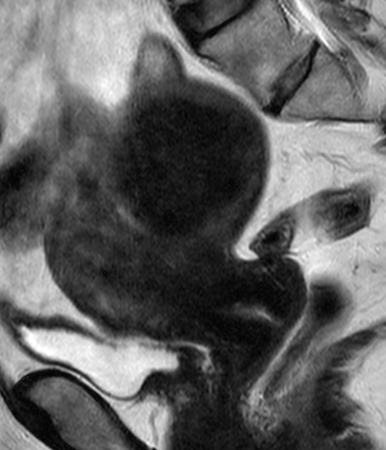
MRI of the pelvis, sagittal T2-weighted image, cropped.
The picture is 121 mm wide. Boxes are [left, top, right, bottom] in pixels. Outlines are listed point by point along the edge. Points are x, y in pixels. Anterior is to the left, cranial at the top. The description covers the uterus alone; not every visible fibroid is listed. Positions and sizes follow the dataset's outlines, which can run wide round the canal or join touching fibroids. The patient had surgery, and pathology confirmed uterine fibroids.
Findings: Level: through the cervix and its canal but beside the endometrium. A 45 x 44 mm intramural myoma is seen. It lies within the myometrium and reaches the serosal surface. It is T2 hypointense to the myometrium.
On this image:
- Uterus with any fibroids: outline 185,71 234,93 265,143 264,197 230,256 289,260 305,283 305,295 256,353 88,318 56,286 43,254 45,186 58,156 149,75
- Endocervical canal: outline 239,302 241,307 255,305 265,307 268,312 281,321 281,324 272,326 267,324 265,320 257,320 254,317 243,319 238,314 225,313 221,310 224,306 228,310 233,304
- Myoma: outline 166,96 205,106 232,123 252,148 256,162 236,203 210,223 178,235 157,236 129,210 118,180 117,153 128,113
Impression: Intramural uterine myoma, 45 x 44 mm in this plane.